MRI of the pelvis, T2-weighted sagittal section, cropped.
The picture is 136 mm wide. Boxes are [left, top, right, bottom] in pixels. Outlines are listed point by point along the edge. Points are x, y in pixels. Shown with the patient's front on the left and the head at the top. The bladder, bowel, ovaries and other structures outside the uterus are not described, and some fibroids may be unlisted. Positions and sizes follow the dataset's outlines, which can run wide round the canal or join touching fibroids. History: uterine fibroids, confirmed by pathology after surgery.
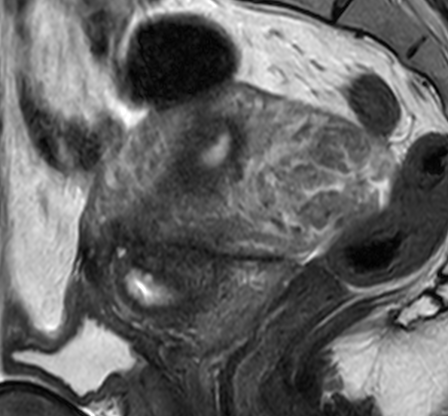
The plane lies through the endometrial canal. A leiomyoma in the posterior fundus measures 4.7 x 3.3 cm. It is larger on neighboring slices. A 3 mm nabothian cyst is seen.